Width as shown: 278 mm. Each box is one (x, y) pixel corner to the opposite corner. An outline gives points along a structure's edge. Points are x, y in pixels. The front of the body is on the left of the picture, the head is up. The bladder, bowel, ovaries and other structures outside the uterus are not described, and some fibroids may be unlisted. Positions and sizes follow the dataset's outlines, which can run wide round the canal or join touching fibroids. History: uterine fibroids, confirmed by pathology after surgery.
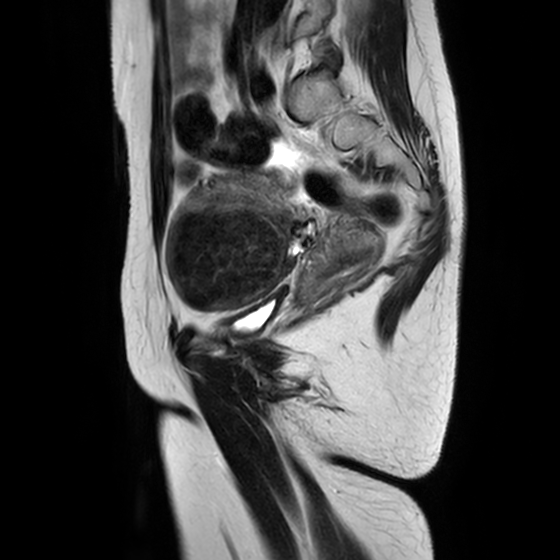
MRI of the female pelvis, sagittal T2 slice.
Findings: Level: through the lateral part of the uterus, away from the endometrium. An intramural/subserosal myoma measures 6.0 x 5.0 cm. It lies mostly within the myometrium and has a subserosal part. It is T2 hypointense to the myometrium.
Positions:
- Uterus: outline 228,172 276,177 310,209 367,225 377,237 374,253 310,284 304,284 300,268 289,269 264,294 236,306 202,308 187,303 166,264 169,233 180,206 197,185
- Myoma: outline 230,210 252,213 282,234 280,272 266,288 236,306 194,306 178,293 166,264 170,230 189,213
Impression: Intramural/subserosal uterine myoma, 6.0 x 5.0 cm in this plane.